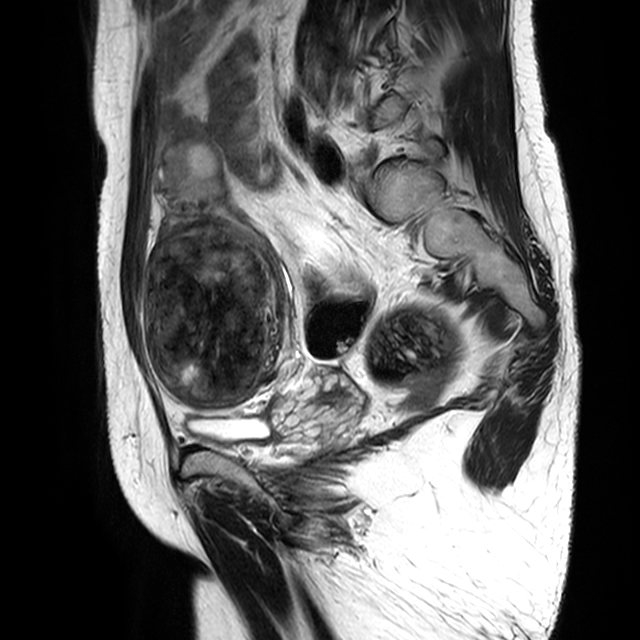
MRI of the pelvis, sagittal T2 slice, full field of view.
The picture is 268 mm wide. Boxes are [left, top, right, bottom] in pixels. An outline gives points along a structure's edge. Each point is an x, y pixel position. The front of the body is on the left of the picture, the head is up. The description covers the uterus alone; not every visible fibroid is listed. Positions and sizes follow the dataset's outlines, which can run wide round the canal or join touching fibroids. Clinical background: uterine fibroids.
Findings: Level: through the lateral part of the uterus. A 7.5 x 6.2 cm intramural/subserosal fibroid is seen. It bulges the serosal contour. It has heterogeneous T2 signal.
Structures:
- Whole uterus: box [144, 196, 284, 408]
- Fibroid: box [144, 229, 273, 402]
Impression: Intramural/subserosal uterine fibroid, 7.5 x 6.2 cm in this plane.